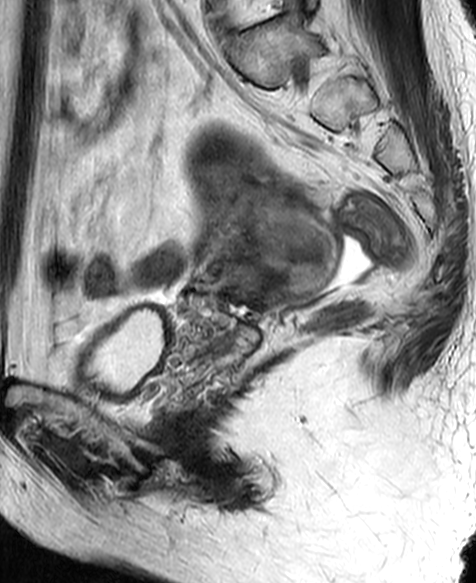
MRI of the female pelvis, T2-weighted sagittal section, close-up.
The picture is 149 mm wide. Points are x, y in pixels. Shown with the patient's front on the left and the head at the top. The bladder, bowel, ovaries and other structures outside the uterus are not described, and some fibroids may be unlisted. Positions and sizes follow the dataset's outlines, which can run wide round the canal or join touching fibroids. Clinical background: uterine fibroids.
Findings: Level: through the lateral part of the uterus. There is a 1.1 x 0.7 cm leiomyoma. It is T2 hypointense to the myometrium.
On this image:
- Myometrium: (261, 240)
- Leiomyoma: (215, 150)
Impression: Uterine leiomyoma, 1.1 x 0.7 cm in this plane.